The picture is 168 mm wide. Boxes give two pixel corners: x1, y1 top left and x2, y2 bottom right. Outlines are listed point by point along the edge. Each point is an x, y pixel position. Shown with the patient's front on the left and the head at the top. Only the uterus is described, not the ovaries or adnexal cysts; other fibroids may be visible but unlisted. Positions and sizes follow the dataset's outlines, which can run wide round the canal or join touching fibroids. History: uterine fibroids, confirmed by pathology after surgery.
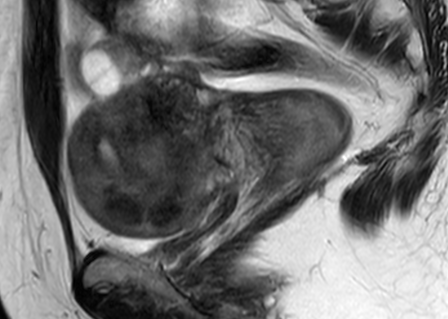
MRI of the female pelvis, T2-weighted sagittal section, close-up.
This image runs through the body of the uterus and its endometrium. Three leiomyomas are recorded on this image. Leiomyoma 1: 2.2 x 2.0 cm, in the posterior uterine body, heterogeneous T2 signal. Leiomyoma 2: 1.5 x 1.1 cm, in the anterior uterine body, T2 hypointense to the myometrium. Leiomyoma 3: 1.4 x 1.1 cm, in the anterior uterine body, T2 hypointense to the myometrium. Leiomyoma 1 is larger on neighboring slices.
Uterus with any fibroids: box x1=68 y1=74 x2=342 y2=235.
The endometrium is seen at box x1=98 y1=139 x2=118 y2=164.
Leiomyoma 1 occupies box x1=144 y1=77 x2=199 y2=132.
Leiomyoma 2 lies at box x1=108 y1=192 x2=141 y2=223.
Leiomyoma 3 is seen at box x1=147 y1=195 x2=181 y2=225.